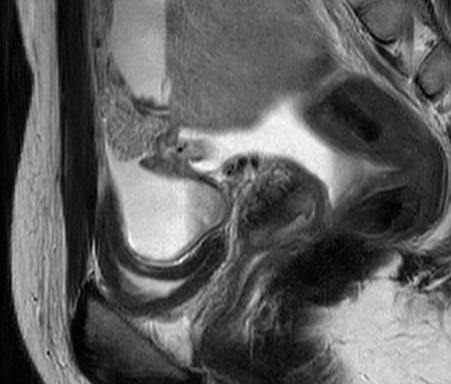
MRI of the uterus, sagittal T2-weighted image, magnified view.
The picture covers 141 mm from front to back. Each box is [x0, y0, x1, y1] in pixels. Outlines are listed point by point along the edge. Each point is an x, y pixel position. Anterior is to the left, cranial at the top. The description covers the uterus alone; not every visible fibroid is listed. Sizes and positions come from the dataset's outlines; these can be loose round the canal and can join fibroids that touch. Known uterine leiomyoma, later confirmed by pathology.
The slice passes through the cervix.
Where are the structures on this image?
The cervix lies at box [239, 170, 319, 233].